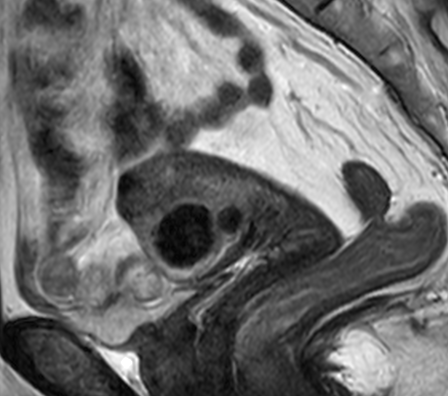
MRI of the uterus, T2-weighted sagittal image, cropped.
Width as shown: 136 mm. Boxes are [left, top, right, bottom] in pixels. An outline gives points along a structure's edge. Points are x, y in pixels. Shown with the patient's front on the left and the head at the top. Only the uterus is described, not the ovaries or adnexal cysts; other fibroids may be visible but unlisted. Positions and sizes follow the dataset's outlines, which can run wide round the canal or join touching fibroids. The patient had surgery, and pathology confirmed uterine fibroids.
Findings: This image runs through the myometrium beside the endometrial canal. At least three fibroids are seen. Fibroid 1: 2.1 x 1.8 cm, T2 hypointense to the myometrium. Fibroid 2: 8 x 7 mm, intramural. Fibroid 3: 7 x 6 mm, subserosal.
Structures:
- Uterus with any fibroids: outline 167,154 214,155 254,170 323,213 339,242 278,261 250,250 232,266 187,282 162,274 119,210 115,183
- Fibroid 1: outline 178,205 203,206 213,232 213,246 191,266 170,266 157,246 159,224
- Fibroid 2: box [219, 206, 240, 232]
- Fibroid 3: box [115, 173, 133, 194]
Impression: Uterine fibroids; the largest on this image measures 2.1 x 1.8 cm.